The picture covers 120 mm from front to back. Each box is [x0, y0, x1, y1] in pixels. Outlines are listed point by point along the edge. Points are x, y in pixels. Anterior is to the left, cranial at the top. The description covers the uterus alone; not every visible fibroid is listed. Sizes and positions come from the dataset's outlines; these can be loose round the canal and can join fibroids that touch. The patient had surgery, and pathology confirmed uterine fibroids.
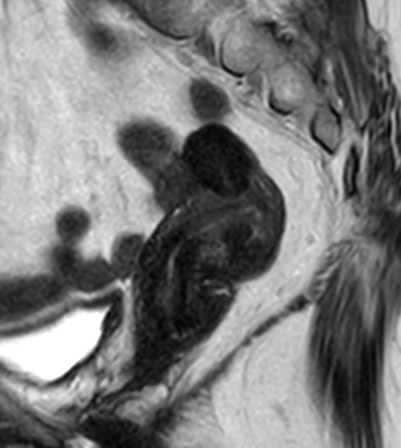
MRI of the pelvis, sagittal T2-weighted image.
This image runs through the endometrial and endocervical canals. Retroverted uterus. The uterus is 71 x 39 mm on this image, myomas included. Two myomas are recorded on this image. Myoma 1 at (216, 156): 23 x 18 mm, intramural/subserosal, at the anterior fundus, T2 hypointense to the myometrium. Myoma 2 at (239, 236): 9 x 8 mm, in the posterior body. The distance from myoma 1 to the endometrium is 4 mm.